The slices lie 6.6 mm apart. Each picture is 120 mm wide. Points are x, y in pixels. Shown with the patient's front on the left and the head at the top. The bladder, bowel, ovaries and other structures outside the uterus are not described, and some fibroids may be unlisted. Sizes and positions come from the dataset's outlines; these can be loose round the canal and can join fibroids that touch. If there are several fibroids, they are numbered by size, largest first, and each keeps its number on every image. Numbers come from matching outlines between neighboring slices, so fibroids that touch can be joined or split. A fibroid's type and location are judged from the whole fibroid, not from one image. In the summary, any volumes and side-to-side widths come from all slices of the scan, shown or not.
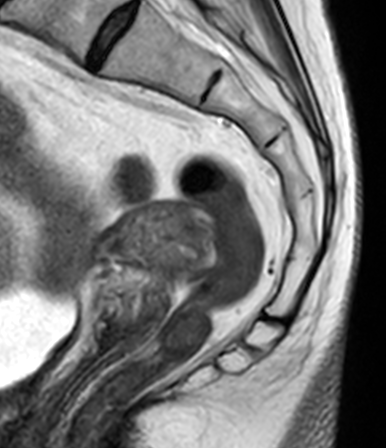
Pelvic MRI: 5 sagittal T2 slices, from the patient's left to right.
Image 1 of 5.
The plane lies through the left lateral part of the uterus, away from the endometrium.
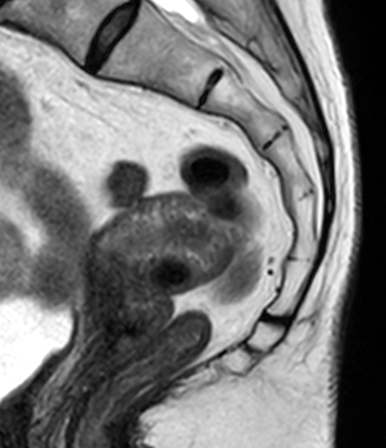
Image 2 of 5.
The slice passes through the myometrium beside the endometrial canal. At least one fibroid is seen. Fibroid 2 at (166, 273): 1.3 x 0.9 cm, intramural, in the posterior body.
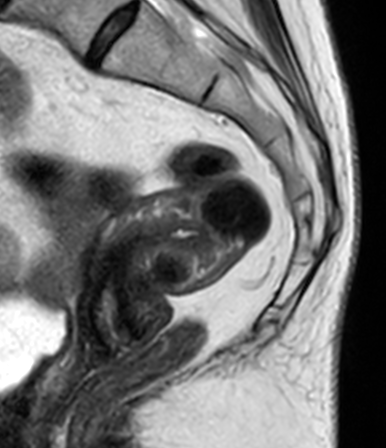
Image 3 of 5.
Level: through the endocervical canal and the edge of the endometrial canal. This slice shows at least two fibroids. Fibroid 1 at (235, 211): 2.3 x 2.1 cm, intramural/subserosal, at the fundus, T2 hypointense to the myometrium. Fibroid 2 at (174, 265): 1.3 x 1.1 cm, intramural, in the posterior uterine body.
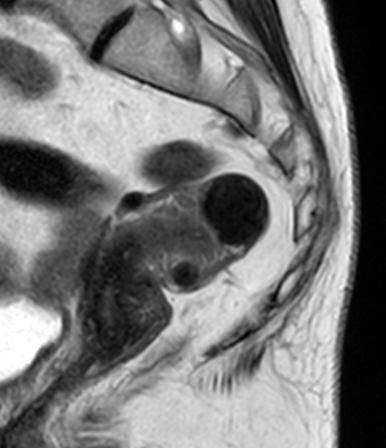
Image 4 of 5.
The plane lies through the endocervical canal, with the endometrium out of plane. This slice shows at least three fibroids. Fibroid 1 at (233, 208): 2.6 x 2.1 cm, intramural/subserosal, at the fundus, T2 hypointense to the myometrium. Fibroid 2 at (184, 272): 9 x 8 mm, intramural, in the posterior body. Fibroid 4 at (131, 200): 1.1 x 0.6 cm, in the anterior body just above the isthmus.
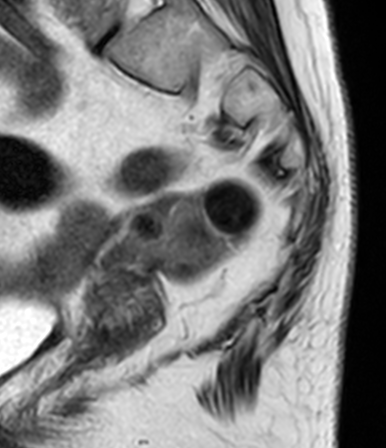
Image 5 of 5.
Level: through the myometrium beside the endometrial canal. This slice shows at least three fibroids. Fibroid 1 at (232, 206): 2.0 x 1.7 cm, intramural/subserosal, in the fundus, T2 hypointense to the myometrium. Fibroid 2 at (181, 269): 8 x 4 mm, in the posterior uterine body. Fibroid 3 at (146, 225): 1.1 x 0.9 cm, intramural, in the anterior uterine body, T2 hypointense to the myometrium.
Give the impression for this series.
The uterus lies retroverted. There are at least four fibroids. Fibroid 1, the largest (image 4): 2.6 x 2.1 cm, intramural/subserosal, in the fundus, T2 hypointense to the myometrium. Fibroid 2 (image 3): 1.3 x 1.1 cm, intramural, in the posterior uterine body. Fibroid 3 (image 5): 1.1 x 0.9 cm, intramural, in the anterior body, T2 hypointense to the myometrium.